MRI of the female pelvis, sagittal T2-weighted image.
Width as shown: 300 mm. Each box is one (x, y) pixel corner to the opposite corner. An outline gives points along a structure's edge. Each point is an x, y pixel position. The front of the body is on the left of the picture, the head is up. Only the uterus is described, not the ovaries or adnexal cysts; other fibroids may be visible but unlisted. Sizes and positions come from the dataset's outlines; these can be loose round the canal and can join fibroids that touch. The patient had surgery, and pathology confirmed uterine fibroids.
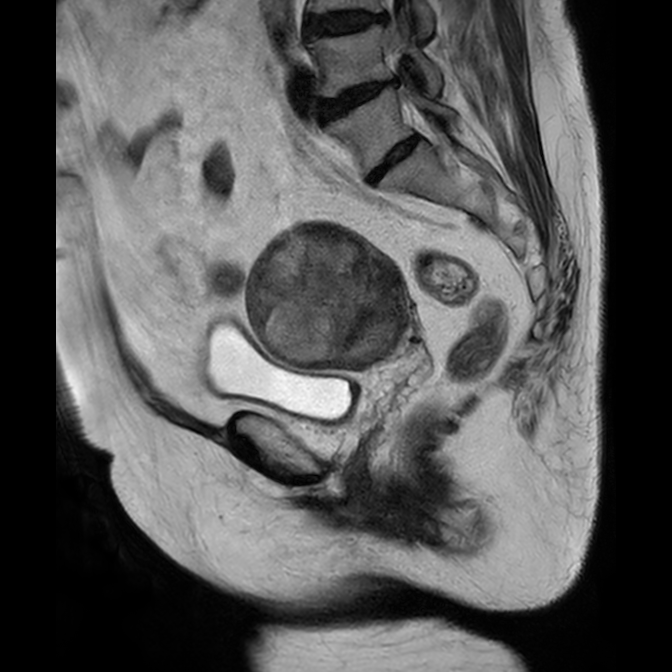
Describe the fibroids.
An intramural fibroid measures 6.6 x 5.9 cm. It reaches the serosa. It is heterogeneous on T2, with areas of lower and higher signal.
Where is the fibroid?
Box (258, 230) to (399, 362).
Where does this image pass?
The slice passes through the lateral part of the uterus, away from the endometrium.